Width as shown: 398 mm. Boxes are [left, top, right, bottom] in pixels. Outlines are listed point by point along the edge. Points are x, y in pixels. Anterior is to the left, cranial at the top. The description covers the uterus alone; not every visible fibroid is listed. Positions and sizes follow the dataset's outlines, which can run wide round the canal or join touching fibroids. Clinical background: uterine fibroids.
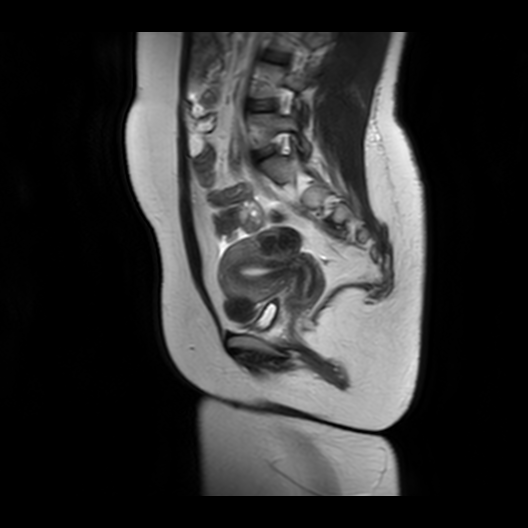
MRI of the pelvis, sagittal T2-weighted image, whole slice.
Findings: The plane lies through the endometrial and endocervical canals. The uterus is anteverted. In this plane the uterus measures 8.4 x 7.7 cm, leiomyomas included. At least two leiomyomas are seen. Leiomyoma 1: 3.5 x 2.4 cm, intramural/subserosal, low in the posterior body, near the isthmus. Leiomyoma 2: 2.6 x 2.0 cm, subserosal, off the anterior fundus. Both are T2 hypointense to the myometrium. Leiomyoma 1 bulges the serosal contour. The distance from leiomyoma 1 to the endometrium is 5 mm. The endometrium is about 6 mm thick on this image.
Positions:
- Uterus with any fibroids: box [218, 227, 322, 321]
- Endometrial and endocervical canal: outline 296,259 303,260 309,267 312,275 306,296 301,296 303,284 303,271 301,268 281,268 265,275 255,277 244,277 237,272 238,268 245,264 276,266 291,263
- Leiomyoma 1: box [256, 227, 301, 257]
- Leiomyoma 2: box [224, 297, 256, 321]
Impression: Multiple uterine leiomyomas, the largest 3.5 x 2.4 cm in this plane.